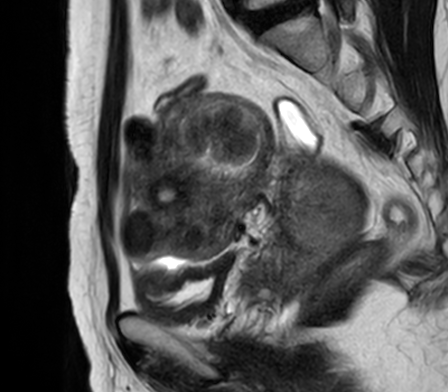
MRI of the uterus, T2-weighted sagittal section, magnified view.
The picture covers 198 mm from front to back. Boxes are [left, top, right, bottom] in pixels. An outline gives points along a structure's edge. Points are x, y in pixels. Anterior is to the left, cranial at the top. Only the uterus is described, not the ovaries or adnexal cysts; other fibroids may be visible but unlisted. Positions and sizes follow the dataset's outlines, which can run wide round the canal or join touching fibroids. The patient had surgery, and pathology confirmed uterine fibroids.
The slice passes through the body of the uterus and its endometrium. This slice shows at least five fibroids. Fibroid 1: 4.3 x 3.9 cm, in the posterior uterine body, T2 isointense to the myometrium. Fibroid 2: 3.5 x 2.8 cm, intramural, in the posterior uterine body, T2 isointense to the myometrium. Fibroid 3: 2.3 x 1.4 cm, intramural/subserosal, at the anterior fundus, T2 hypointense to the myometrium. Fibroid 4: 2.1 x 1.5 cm, intramural/subserosal, at the posterior fundus, T2 hypointense to the myometrium. Fibroid 5: 1.2 x 0.8 cm, intramural, in the anterior uterine body, T2 hypointense to the myometrium.
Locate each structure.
The uterus with any fibroids occupies box [119, 92, 368, 302].
The endometrial canal is seen at box [157, 187, 177, 202].
Fibroid 1: box [279, 161, 364, 251].
Fibroid 2: box [182, 105, 258, 166].
Fibroid 3: box [123, 209, 152, 259].
Fibroid 4: box [125, 118, 156, 160].
Fibroid 5 occupies box [184, 226, 202, 250].